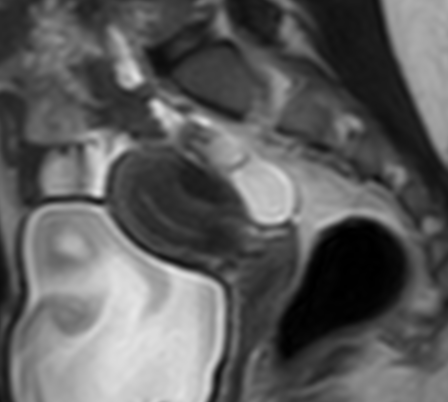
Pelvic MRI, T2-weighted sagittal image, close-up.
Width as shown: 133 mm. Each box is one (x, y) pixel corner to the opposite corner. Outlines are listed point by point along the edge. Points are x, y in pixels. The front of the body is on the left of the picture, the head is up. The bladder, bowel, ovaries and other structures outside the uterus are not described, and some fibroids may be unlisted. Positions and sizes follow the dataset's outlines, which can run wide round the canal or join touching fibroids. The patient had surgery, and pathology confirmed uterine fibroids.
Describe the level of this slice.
Level: through the body of the uterus and its endometrium.
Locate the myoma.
Box (177, 165) to (219, 202).
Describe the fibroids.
There is a 15 x 9 mm intramural myoma in the posterior body at (193, 181). The distance from it to the endometrium is 9 mm. On T2 it is hypointense relative to the myometrium.
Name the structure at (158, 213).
Endometrium.